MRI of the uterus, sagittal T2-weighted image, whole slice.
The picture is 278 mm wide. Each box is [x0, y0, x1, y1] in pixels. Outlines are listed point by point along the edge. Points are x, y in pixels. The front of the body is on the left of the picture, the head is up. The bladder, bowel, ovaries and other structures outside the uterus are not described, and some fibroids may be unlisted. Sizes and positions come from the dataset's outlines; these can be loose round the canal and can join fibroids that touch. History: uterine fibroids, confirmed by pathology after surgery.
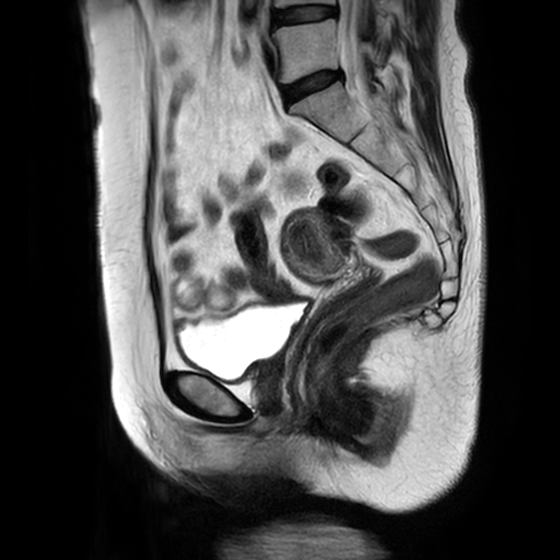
Findings: The plane lies through the edge of the endometrial canal. A 24 x 11 mm intramural/subserosal fibroid is seen at the posterior isthmus. It bulges the serosal contour. It is T2 hypointense to the myometrium.
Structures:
- Uterus with any fibroids: box [281, 209, 354, 284]
- Endometrium: outline 303,235 305,237 305,240 306,241 306,246 307,247 307,250 306,251 304,245
- Fibroid: box [325, 214, 349, 257]
Impression: Intramural/subserosal uterine fibroid, 24 x 11 mm in this plane.